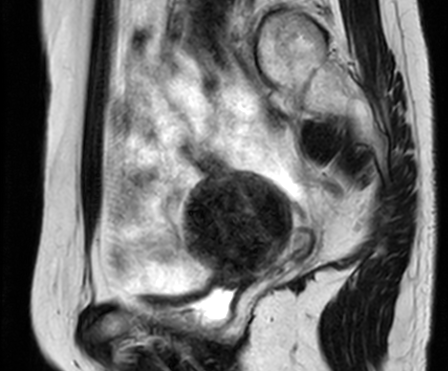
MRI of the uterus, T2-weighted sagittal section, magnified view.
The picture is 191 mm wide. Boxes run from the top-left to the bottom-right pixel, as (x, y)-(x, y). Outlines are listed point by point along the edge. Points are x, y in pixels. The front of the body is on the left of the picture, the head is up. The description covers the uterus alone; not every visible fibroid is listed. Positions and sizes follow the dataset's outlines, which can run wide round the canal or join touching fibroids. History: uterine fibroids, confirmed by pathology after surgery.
The slice passes through the lateral part of the uterus. There is a 43 x 39 mm intramural/subserosal myoma. On T2 it is hypointense relative to the myometrium.
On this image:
- Uterus: outline (236, 173) (256, 174) (277, 184) (287, 194) (293, 217) (284, 248) (268, 267) (253, 274) (213, 270) (194, 258) (183, 241) (187, 194) (209, 177)
- Myoma: outline (243, 181) (260, 183) (282, 202) (285, 231) (263, 261) (229, 268) (194, 247) (192, 212) (204, 189)